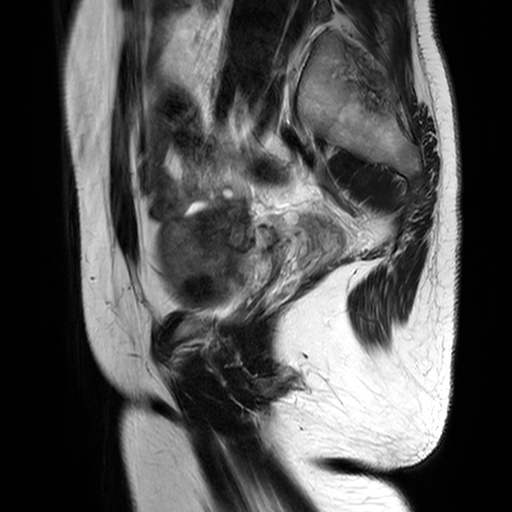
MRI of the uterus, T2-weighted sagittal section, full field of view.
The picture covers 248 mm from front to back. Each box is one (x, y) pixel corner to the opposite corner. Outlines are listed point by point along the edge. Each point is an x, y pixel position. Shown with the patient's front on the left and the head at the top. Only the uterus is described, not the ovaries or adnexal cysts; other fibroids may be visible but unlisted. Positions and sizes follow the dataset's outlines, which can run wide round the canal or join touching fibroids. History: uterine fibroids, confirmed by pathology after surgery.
Level: through the lateral part of the uterus. At least two fibroids are seen. Fibroid 1 at (233, 228): 25 x 20 mm, T2 isointense to the myometrium. Fibroid 2 at (201, 288): 16 x 14 mm, intramural, T2 hypointense to the myometrium.